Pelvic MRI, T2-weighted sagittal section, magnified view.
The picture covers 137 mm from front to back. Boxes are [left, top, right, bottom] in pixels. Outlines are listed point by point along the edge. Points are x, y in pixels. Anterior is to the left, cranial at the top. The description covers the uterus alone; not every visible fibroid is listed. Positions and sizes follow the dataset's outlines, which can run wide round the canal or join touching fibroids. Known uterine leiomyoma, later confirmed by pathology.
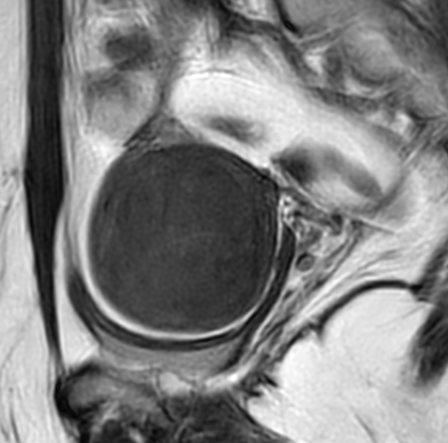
This image runs through the lateral part of the uterus. There is a 60 x 58 mm subserosal fibroid. It is mostly exophytic. It is about isointense to the myometrium on T2.